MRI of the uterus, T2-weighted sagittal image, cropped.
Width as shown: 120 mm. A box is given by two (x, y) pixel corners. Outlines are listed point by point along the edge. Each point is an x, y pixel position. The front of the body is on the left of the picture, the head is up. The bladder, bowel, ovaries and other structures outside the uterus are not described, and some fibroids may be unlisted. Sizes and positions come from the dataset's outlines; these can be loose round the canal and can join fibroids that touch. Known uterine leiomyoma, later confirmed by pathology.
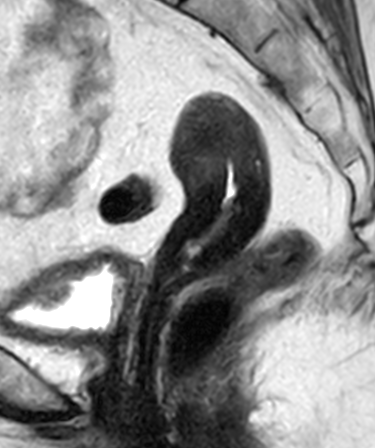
Level: through the endometrial and endocervical canals.
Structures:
- Uterus with any fibroids: box (157, 95)-(269, 280)
- Endometrial and endocervical canal: outline (229, 160) (232, 163) (235, 195) (230, 213) (226, 218) (223, 235) (216, 243) (205, 244) (181, 271) (179, 257) (182, 247) (187, 243) (196, 241) (205, 235) (223, 210)